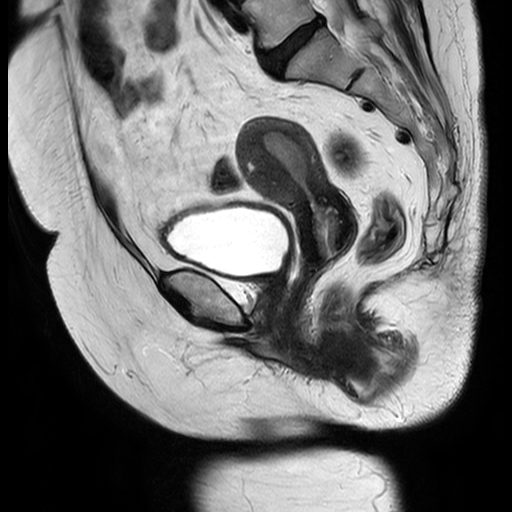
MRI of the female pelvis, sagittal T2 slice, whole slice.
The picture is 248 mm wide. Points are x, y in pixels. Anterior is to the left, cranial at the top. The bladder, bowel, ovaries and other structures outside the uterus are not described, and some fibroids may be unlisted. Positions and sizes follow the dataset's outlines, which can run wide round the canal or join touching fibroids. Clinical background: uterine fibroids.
The slice passes along the endocervical canal and up the endometrial canal. The uterus is anteverted. A 2.7 x 1.5 cm fibroid is seen low in the anterior body, near the isthmus at (275, 184). It is T2 isointense to the myometrium.